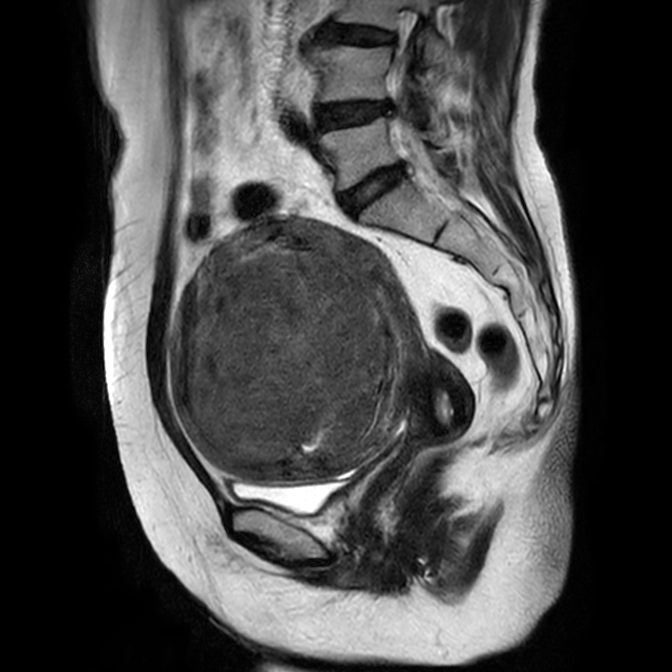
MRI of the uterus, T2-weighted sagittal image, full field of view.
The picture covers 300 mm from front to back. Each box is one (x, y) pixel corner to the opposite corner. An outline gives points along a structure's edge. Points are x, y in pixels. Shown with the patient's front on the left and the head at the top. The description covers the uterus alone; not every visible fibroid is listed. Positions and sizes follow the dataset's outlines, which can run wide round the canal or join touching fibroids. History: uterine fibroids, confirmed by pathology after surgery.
The plane lies through the endocervical canal, with the endometrium out of plane. A 102 x 98 mm leiomyoma is seen. It is T2 isointense to the myometrium. There are nabothian cysts, up to 4 mm.